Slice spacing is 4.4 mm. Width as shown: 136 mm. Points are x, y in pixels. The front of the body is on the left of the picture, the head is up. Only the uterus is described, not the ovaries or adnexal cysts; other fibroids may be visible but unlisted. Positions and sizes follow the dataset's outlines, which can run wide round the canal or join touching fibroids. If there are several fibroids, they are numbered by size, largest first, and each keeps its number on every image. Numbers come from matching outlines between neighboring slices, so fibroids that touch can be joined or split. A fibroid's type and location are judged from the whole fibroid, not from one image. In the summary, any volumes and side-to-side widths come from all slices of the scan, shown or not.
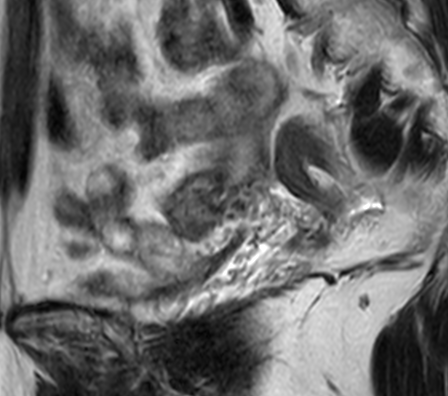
MRI of the pelvis: 12 sagittal T2 slices, from the patient's right to left.
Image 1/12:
Level: through the right lateral part of the uterus, away from the endometrium.
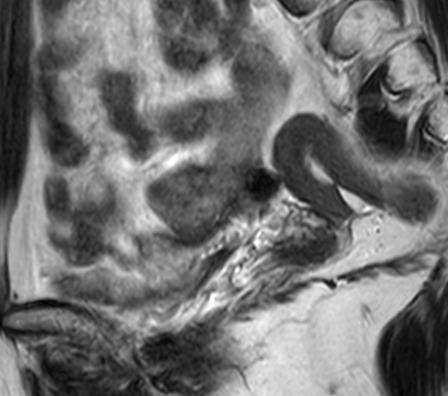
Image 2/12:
The slice passes through the right lateral part of the uterus. This slice shows at least two fibroids. Fibroid 2 at (262, 184): 11 x 11 mm, intramural, in the posterior isthmus, T2 hypointense to the myometrium. Fibroid 5 at (155, 189): 7 x 5 mm, intramural/subserosal.
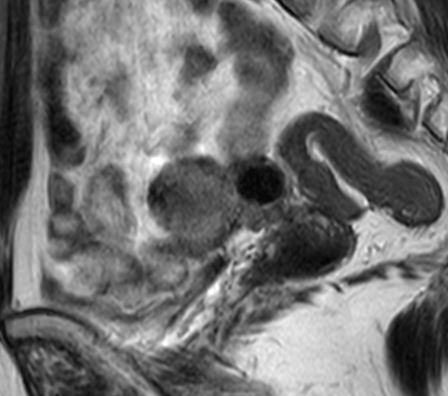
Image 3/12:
Level: through the myometrium, with the endometrium out of plane. Two fibroids are recorded on this image. Fibroid 2 at (259, 184): 14 x 13 mm, intramural, at the posterior isthmus, T2 hypointense to the myometrium. Fibroid 5 at (155, 200): 11 x 6 mm, intramural/subserosal.
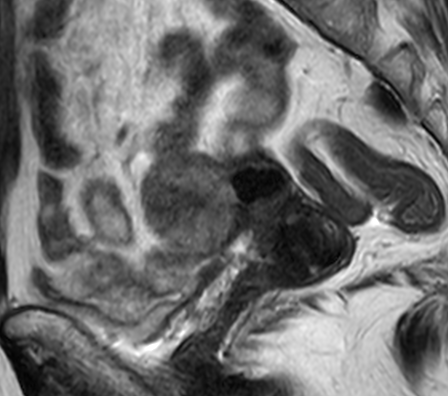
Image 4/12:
This image runs through the endocervical canal, with the endometrium out of plane. One fibroid is recorded on this image. Fibroid 2 at (250, 183): 16 x 12 mm, intramural, at the posterior isthmus, T2 hypointense to the myometrium.
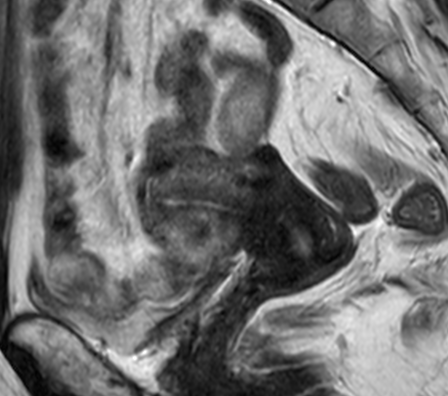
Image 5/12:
This image runs along the endocervical canal and up the endometrial canal. This slice shows at least five fibroids. Fibroid 1 at (202, 232): 5 x 4 mm, in the anterior uterine body. Fibroid 2 at (266, 183): 7 x 4 mm, at the posterior isthmus. Fibroid 3 at (157, 167): 9 x 5 mm, intramural, at the posterior fundus. Fibroid 6 at (266, 154): 8 x 6 mm, in the posterior isthmus. Fibroid 9 at (240, 179): 4 x 3 mm.
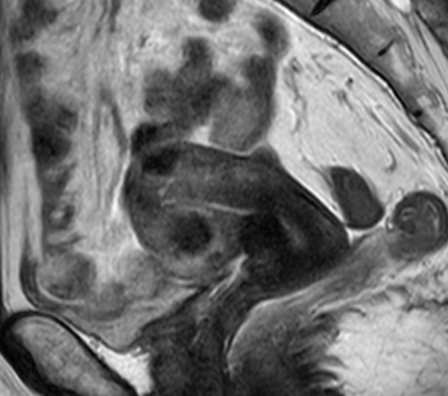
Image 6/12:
The plane lies through the endometrial and endocervical canals. In this plane the uterus measures 69 x 46 mm, fibroids included. At least four fibroids are seen. Fibroid 1 at (192, 234): 13 x 12 mm, in the anterior uterine body, T2 hypointense to the myometrium. Fibroid 3 at (160, 163): 12 x 8 mm, intramural, at the posterior fundus, T2 hypointense to the myometrium. Fibroid 6 at (262, 159): 7 x 6 mm, at the posterior isthmus. Fibroid 8 at (213, 256): 5 x 3 mm, intramural, low in the anterior body, near the isthmus.
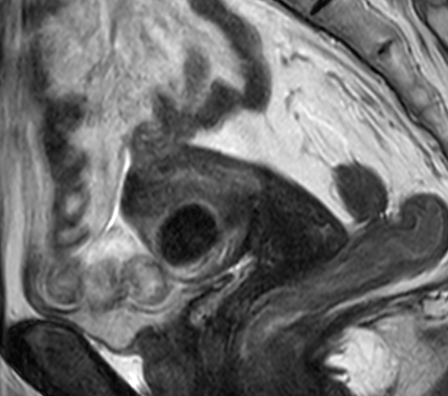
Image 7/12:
Level: through the myometrium, with the endometrium out of plane. At least one fibroid is seen. Fibroid 1 at (191, 230): 22 x 17 mm, in the anterior uterine body, T2 hypointense to the myometrium.
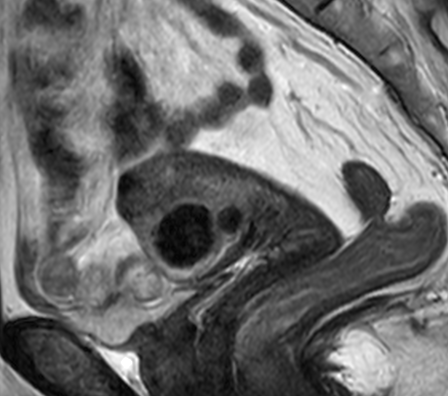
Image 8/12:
Level: through the myometrium beside the endometrial canal. Three fibroids are recorded on this image. Fibroid 1 at (184, 237): 21 x 18 mm, in the anterior uterine body, T2 hypointense to the myometrium. Fibroid 4 at (229, 219): 8 x 7 mm, intramural, low in the left lateral body, near the isthmus. Fibroid 7 at (125, 183): 7 x 6 mm, subserosal, off the fundus.
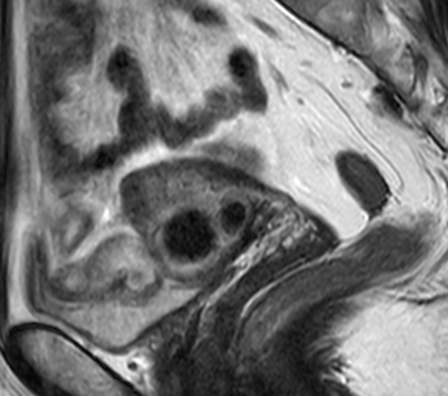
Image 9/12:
Level: through the left lateral part of the uterus. Two fibroids are recorded on this image. Fibroid 1 at (189, 237): 18 x 17 mm, in the anterior body. Fibroid 4 at (234, 214): 10 x 7 mm, intramural, in the left lateral body just above the isthmus. Both are T2 hypointense to the myometrium.
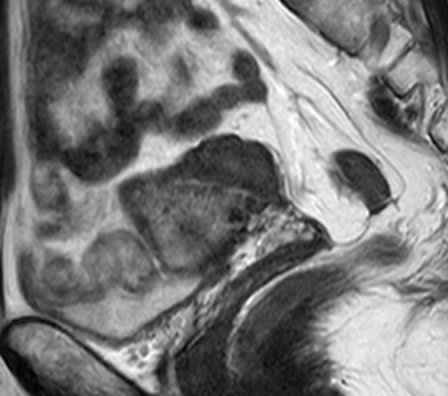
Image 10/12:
The plane lies through the left lateral part of the uterus. One fibroid is recorded on this image. Fibroid 4 at (235, 214): 5 x 5 mm, low in the left lateral body, near the isthmus.
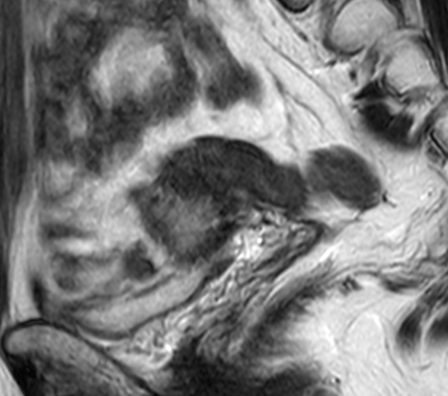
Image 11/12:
Level: through the left lateral part of the uterus.
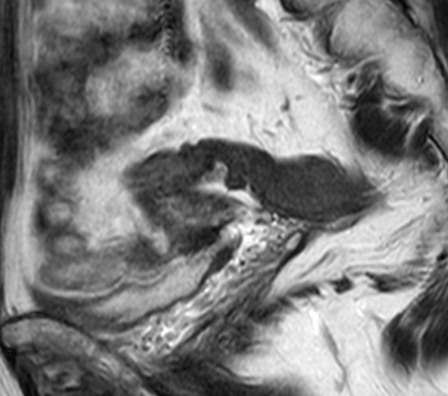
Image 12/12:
This image runs through the left lateral part of the uterus.
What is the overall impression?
- Anteverted uterus.
- Uterine size with any fibroids: about 69 x 46 x 53 mm, 60 mL.
- Nine fibroids are numbered.
- Fibroid 1, the largest (image 8): 21 x 18 x 22 mm, in the anterior body, T2 hypointense to the myometrium.
- Fibroid 2 (image 3): 14 x 13 mm, intramural, in the posterior isthmus, T2 hypointense to the myometrium.
- Fibroid 3 (image 6): 12 x 8 mm, intramural, in the posterior fundus, T2 hypointense to the myometrium.
- Total fibroid volume is about 7 mL.